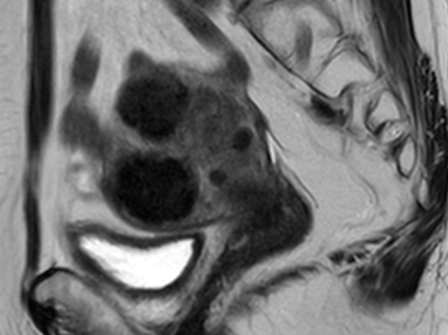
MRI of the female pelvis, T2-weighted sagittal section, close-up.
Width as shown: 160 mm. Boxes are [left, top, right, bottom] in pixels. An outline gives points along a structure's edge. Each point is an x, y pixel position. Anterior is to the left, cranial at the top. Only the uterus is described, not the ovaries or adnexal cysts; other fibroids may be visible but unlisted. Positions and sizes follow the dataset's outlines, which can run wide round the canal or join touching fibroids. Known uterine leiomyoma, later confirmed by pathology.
The slice passes through the myometrium beside the endometrial canal. Four fibroids are recorded on this image. Fibroid 1: 32 x 28 mm, intramural, T2 hypointense to the myometrium. Fibroid 2: 28 x 26 mm, intramural/subserosal, T2 hypointense to the myometrium. Fibroid 3: 10 x 7 mm. Fibroid 4: 7 x 6 mm, intramural.
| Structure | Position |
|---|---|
| uterus with any fibroids | outline 157,64 209,68 232,78 277,170 303,196 307,217 293,234 235,250 227,240 227,218 147,228 117,214 102,184 102,143 121,84 |
| fibroid 1 | outline 136,150 168,150 188,164 196,185 195,207 189,214 170,222 152,222 125,209 117,189 118,172 125,156 |
| fibroid 2 | outline 157,64 168,67 184,82 185,110 168,138 147,139 125,124 114,100 121,84 134,72 |
| fibroid 3 | box [233, 126, 253, 149] |
| fibroid 4 | box [208, 169, 225, 184] |